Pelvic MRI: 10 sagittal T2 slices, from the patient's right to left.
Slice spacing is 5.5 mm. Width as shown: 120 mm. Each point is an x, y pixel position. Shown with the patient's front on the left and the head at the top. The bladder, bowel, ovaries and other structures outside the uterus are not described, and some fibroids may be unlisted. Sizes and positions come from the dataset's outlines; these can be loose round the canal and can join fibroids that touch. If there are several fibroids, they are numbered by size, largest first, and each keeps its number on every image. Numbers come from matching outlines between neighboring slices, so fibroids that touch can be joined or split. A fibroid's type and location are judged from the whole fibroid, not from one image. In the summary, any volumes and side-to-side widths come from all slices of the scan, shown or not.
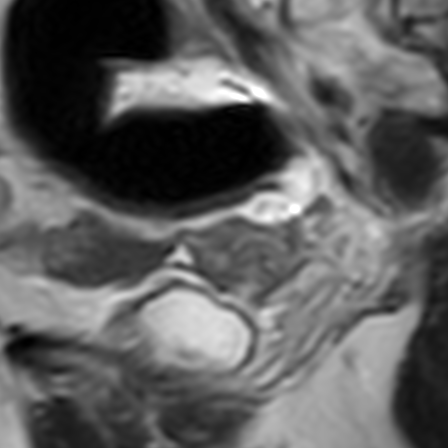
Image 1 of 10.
This image runs through the right lateral part of the uterus, away from the endometrium. Points: myometrium (235, 252).
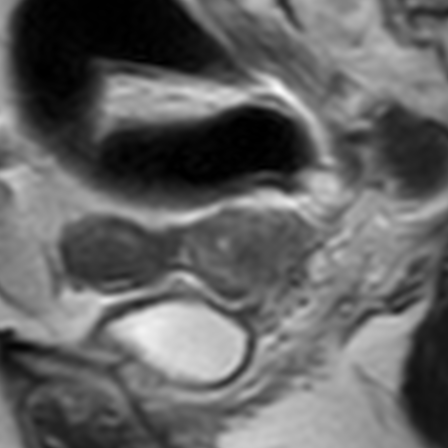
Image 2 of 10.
Level: through the uterine canal. Points: myometrium (266, 249), uterine canal (223, 240).
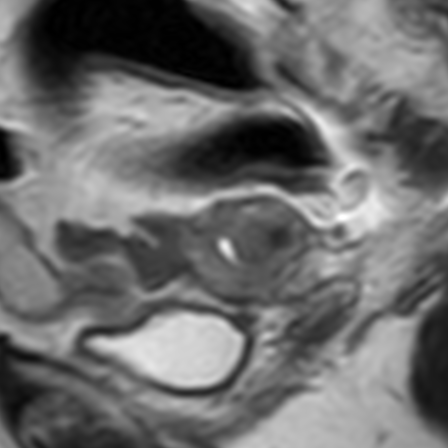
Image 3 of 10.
This image runs through the uterine canal. At least one fibroid is seen. Fibroid 3: 7 x 6 mm. Points: myometrium (266, 274), uterine canal (226, 246), fibroid 3 (280, 237).
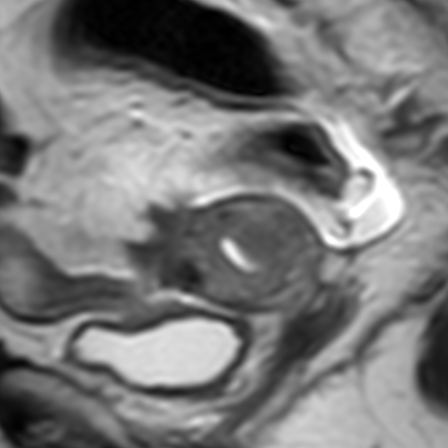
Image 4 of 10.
The slice passes through the uterine canal. At least two fibroids are seen. Fibroid 2: 8 x 6 mm. Fibroid 4: 3 x 2 mm. Points: myometrium (277, 235), uterine canal (229, 249), fibroid 2 (190, 271), fibroid 4 (226, 215).
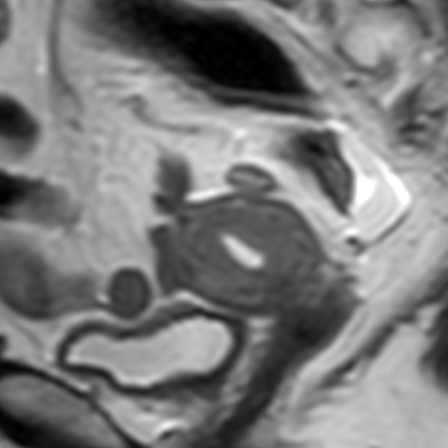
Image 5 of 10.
The plane lies through the uterine canal. Points: myometrium (299, 274), uterine canal (237, 249).
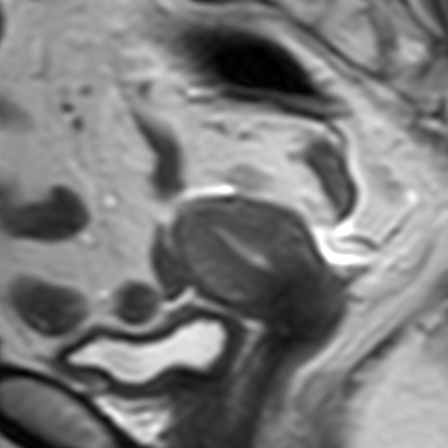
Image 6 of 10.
Level: through the uterine canal. Points: myometrium (305, 299), uterine canal (246, 252).
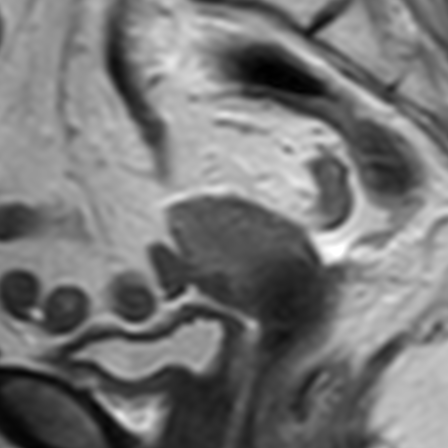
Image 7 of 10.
The plane lies through the left lateral part of the uterus. At least one fibroid is seen. Fibroid 1: 1.0 x 0.9 cm, T2 hypointense to the myometrium. Points: myometrium (277, 274), fibroid 1 (218, 288).
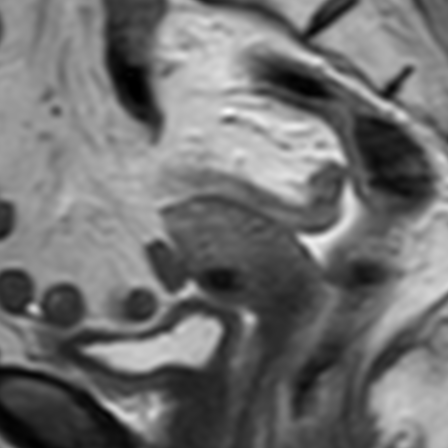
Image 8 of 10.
The plane lies through the left lateral part of the uterus. At least one fibroid is seen. Fibroid 1: 1.1 x 0.7 cm, T2 hypointense to the myometrium. Points: myometrium (280, 277), fibroid 1 (223, 280).
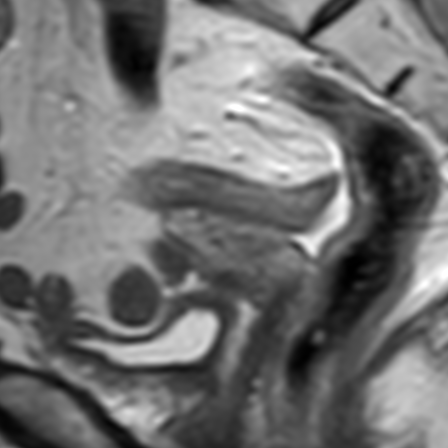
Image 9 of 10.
The slice passes through the left lateral part of the uterus. One fibroid is recorded on this image. Fibroid 1: 8 x 5 mm. Points: myometrium (268, 263), fibroid 1 (226, 280).
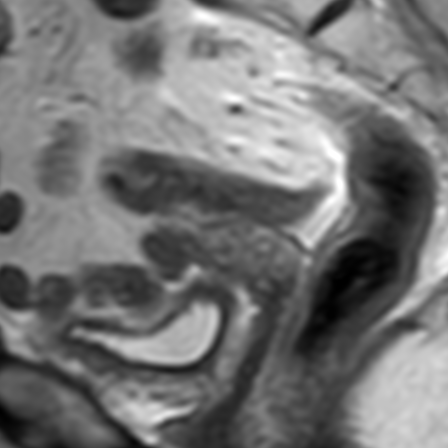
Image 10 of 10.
The slice passes through the left lateral part of the uterus, away from the endometrium. Points: myometrium (268, 260).
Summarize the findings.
There are at least four fibroids. Fibroid 1, the largest (image 8): 1.1 x 0.7 cm, T2 hypointense to the myometrium. Fibroid 2 (image 4): 8 x 6 mm. Fibroid 3 (image 3): 7 x 6 mm.